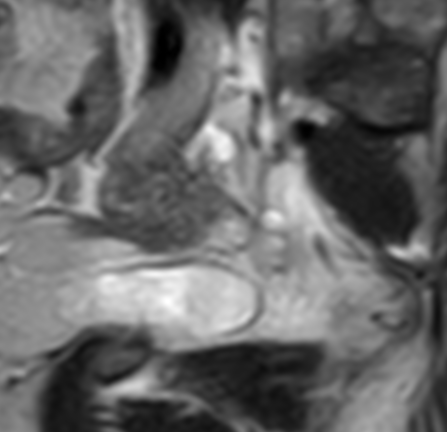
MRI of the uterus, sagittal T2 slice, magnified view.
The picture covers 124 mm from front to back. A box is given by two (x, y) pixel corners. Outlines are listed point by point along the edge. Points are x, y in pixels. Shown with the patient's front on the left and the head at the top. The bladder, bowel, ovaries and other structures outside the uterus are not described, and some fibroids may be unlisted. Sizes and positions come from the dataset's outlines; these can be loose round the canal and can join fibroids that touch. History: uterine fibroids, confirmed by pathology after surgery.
The plane lies through the lateral part of the uterus.
The whole uterus lies at outline (130, 164) (175, 164) (206, 181) (218, 206) (204, 232) (187, 243) (150, 246) (116, 229) (99, 206) (99, 181).